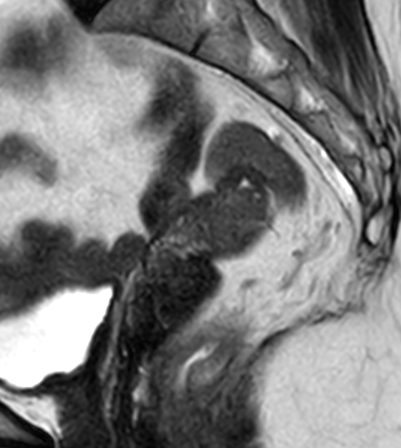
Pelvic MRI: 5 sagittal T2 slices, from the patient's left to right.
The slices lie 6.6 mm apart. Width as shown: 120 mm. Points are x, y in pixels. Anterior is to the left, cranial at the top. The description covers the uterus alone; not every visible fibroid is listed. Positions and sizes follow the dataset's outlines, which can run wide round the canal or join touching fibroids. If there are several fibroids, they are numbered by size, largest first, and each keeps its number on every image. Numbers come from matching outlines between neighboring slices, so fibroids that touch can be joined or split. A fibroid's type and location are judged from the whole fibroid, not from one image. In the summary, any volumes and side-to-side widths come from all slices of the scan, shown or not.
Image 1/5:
The slice passes through the cervix and its canal but beside the endometrium.
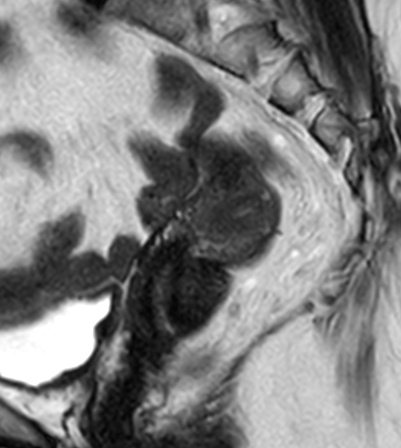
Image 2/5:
The plane lies through the endocervical canal and the edge of the endometrial canal. At least one myoma is seen. Myoma 1 at (226, 165): 13 x 9 mm, at the anterior fundus.
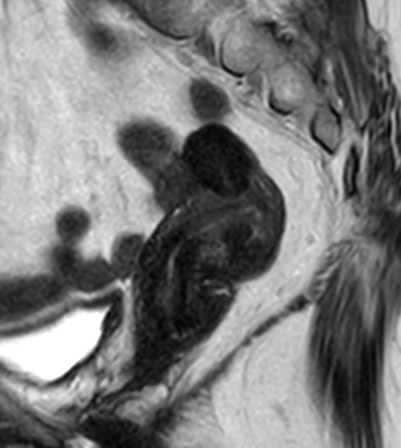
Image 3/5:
This image runs along the endocervical canal and up the endometrial canal. At least two myomas are seen. Myoma 1 at (216, 156): 23 x 18 mm, intramural/subserosal, at the anterior fundus, T2 hypointense to the myometrium. Myoma 3 at (239, 236): 9 x 8 mm, in the posterior uterine body. Myoma 1 lies 4 mm from the endometrium.
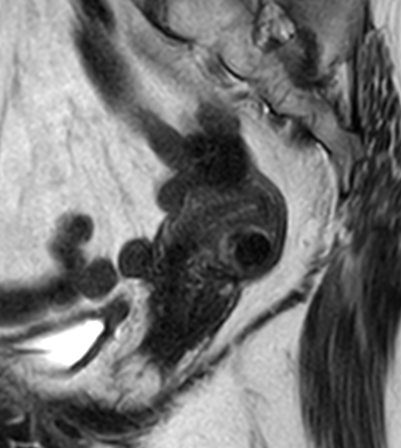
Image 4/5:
This image runs through the endometrial canal. This slice shows at least two myomas. Myoma 1 at (228, 158): 22 x 18 mm, intramural/subserosal, in the anterior fundus. Myoma 2 at (253, 253): 12 x 12 mm, intramural, in the posterior uterine body. Both are hypointense to the myometrium on T2. Myoma 1 lies mostly within the myometrium and has a subserosal part.
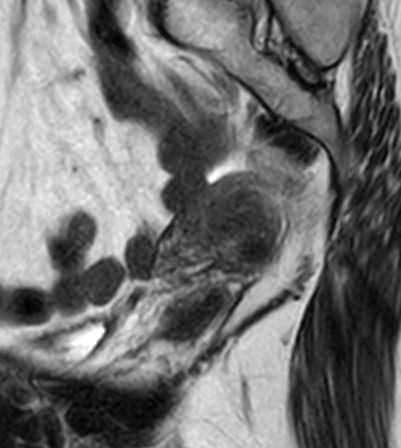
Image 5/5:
The plane lies through the right lateral part of the uterus, away from the endometrium. One myoma is recorded on this image. Myoma 2 at (253, 246): 10 x 10 mm, intramural, in the posterior body, T2 hypointense to the myometrium.
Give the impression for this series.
The uterus is retroverted. The uterus measures 71 x 39 mm on its largest sagittal section. At least three myomas are recorded. Myoma 1, the largest (image 3): 23 x 18 mm, intramural/subserosal, in the anterior fundus, T2 hypointense to the myometrium. Myoma 2 (image 4): 12 x 12 mm, intramural, in the posterior uterine body, T2 hypointense to the myometrium. Myoma 3 (image 3): 9 x 8 mm, in the posterior body. The diagnosis of leiomyoma was confirmed by pathology.